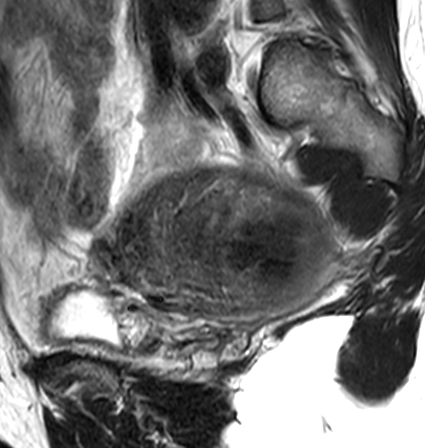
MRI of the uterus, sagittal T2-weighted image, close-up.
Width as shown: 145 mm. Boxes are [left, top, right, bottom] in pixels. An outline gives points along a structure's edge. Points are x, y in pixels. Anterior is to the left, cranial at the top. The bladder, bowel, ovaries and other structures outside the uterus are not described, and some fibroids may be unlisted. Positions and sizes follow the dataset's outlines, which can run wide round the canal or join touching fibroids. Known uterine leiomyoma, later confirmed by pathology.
Level: through the lateral part of the uterus, away from the endometrium. There is a 29 x 24 mm leiomyoma. This slice cuts it off-center. It is hypointense to the myometrium on T2.
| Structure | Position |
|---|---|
| whole uterus | box [99, 168, 338, 335] |
| leiomyoma | box [227, 216, 304, 277] |